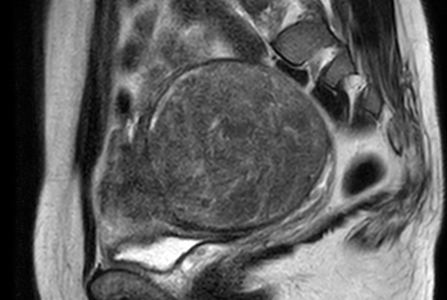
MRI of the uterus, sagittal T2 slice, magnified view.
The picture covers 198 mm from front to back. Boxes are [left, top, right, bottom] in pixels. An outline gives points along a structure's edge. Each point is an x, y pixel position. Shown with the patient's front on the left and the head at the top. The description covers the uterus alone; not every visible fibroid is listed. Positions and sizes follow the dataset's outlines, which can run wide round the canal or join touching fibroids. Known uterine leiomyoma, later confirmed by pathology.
The slice passes through the lateral part of the uterus, away from the endometrium. A myoma measures 80 x 75 mm.
The uterus with any fibroids lies at outline 207,62 271,65 307,91 326,117 333,142 319,196 283,222 251,233 182,231 163,225 114,232 98,219 95,195 111,133 136,114 168,74.
The myoma is seen at outline 223,64 247,64 275,74 321,114 326,131 326,166 301,204 237,227 182,218 167,202 150,157 154,109 166,89.